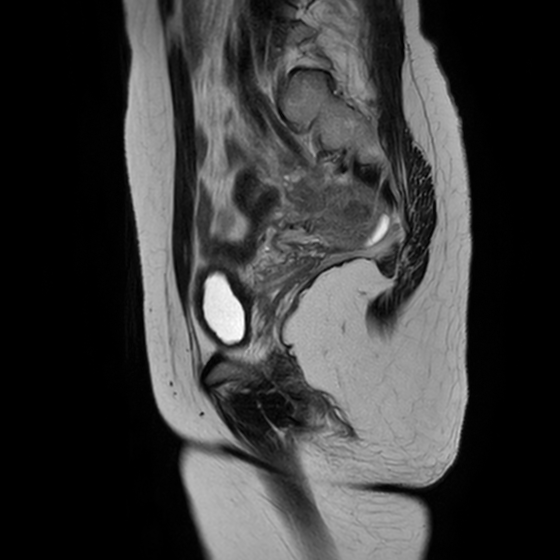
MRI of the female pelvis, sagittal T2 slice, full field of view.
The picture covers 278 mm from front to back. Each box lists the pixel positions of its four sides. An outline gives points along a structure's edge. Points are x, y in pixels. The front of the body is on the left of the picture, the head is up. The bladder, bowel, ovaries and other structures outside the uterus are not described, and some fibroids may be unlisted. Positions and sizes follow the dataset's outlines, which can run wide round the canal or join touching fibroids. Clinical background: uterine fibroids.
The slice passes through the lateral part of the uterus, away from the endometrium.
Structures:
- Whole uterus: box left=289, top=175, right=386, bottom=247